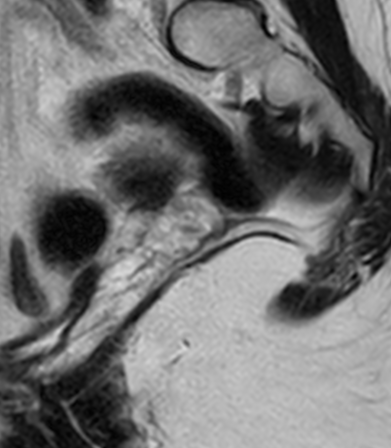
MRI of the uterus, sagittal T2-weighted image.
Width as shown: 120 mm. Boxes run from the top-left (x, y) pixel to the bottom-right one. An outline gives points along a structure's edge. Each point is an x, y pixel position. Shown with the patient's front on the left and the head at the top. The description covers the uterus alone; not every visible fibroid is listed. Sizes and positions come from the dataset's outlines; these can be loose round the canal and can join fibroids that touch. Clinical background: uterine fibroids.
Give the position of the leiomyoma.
Box (117, 159) to (175, 195).
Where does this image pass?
Level: through fibroid tissue at the edge of the uterus.
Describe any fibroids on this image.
A 19 x 12 mm leiomyoma is seen at (144, 177). It is larger on neighboring slices. It is hypointense to the myometrium on T2.